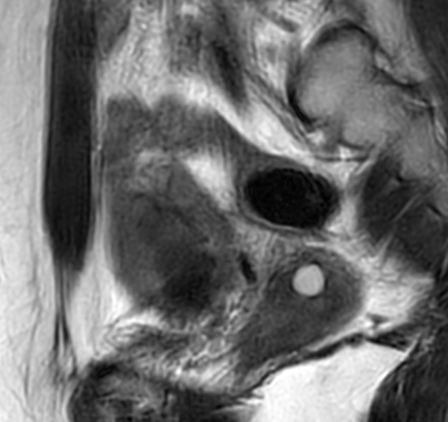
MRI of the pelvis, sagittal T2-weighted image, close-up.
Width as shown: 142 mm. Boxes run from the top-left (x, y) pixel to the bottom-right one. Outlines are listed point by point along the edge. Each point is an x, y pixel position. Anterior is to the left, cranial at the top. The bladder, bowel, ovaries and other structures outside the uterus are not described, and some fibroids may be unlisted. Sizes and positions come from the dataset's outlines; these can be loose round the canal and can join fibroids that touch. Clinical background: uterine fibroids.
The plane lies through the lateral part of the uterus, away from the endometrium. An intramural leiomyoma at (189, 287) measures 19 x 13 mm. It is T2 hypointense to the myometrium. An 11 mm nabothian cyst is seen.